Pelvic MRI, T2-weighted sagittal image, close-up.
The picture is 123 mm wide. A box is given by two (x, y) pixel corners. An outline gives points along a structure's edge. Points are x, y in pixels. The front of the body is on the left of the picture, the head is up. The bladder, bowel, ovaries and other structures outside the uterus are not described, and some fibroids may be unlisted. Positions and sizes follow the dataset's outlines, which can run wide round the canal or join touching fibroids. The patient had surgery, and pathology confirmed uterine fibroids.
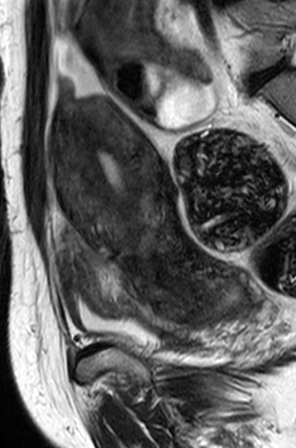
Level: through the body of the uterus and its endometrium.
The whole uterus occupies outline (93, 94) (108, 97) (151, 145) (172, 177) (183, 228) (255, 284) (260, 299) (254, 307) (203, 321) (152, 310) (122, 282) (114, 265) (77, 232) (58, 202) (50, 125) (59, 100).
Endometrial canal: box (100, 151)-(122, 189).